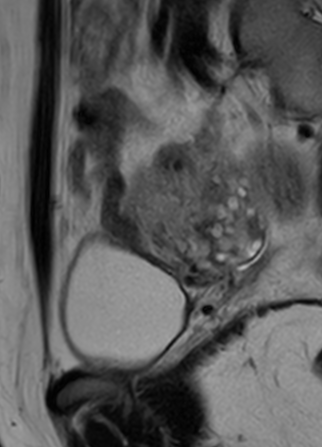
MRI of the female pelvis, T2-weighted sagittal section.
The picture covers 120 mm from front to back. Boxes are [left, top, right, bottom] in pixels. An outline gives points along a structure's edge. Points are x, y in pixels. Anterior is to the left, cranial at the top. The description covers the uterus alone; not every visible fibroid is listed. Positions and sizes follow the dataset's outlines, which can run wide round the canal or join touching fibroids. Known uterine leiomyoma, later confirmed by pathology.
The plane lies through the lateral part of the uterus, away from the endometrium.
On this image:
- Uterus with any fibroids: outline 178,144 196,146 216,159 223,218 194,242 152,242 127,215 127,192 146,162